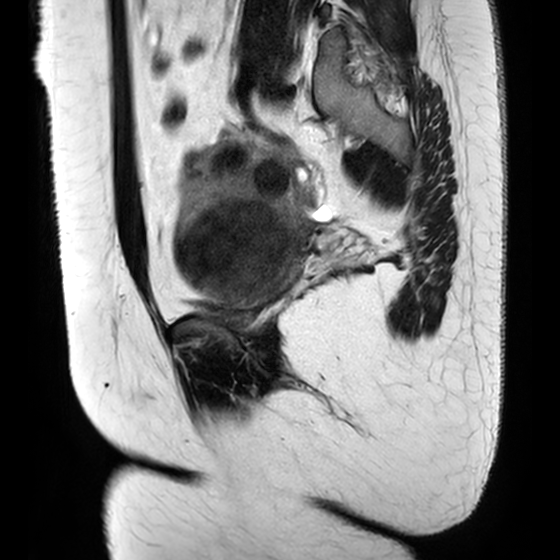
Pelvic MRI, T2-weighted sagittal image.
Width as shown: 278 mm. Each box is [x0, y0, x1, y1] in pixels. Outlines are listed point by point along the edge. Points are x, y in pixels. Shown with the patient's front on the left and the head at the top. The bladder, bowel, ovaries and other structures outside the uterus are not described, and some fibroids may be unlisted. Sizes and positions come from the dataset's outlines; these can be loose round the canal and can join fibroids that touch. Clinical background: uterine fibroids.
The slice passes through the lateral part of the uterus, away from the endometrium. At least four myomas are seen. Myoma 1 at (234, 249): 56 x 49 mm. Myoma 2 at (272, 179): 20 x 18 mm, intramural. Myoma 3 at (232, 156): 21 x 13 mm. Myoma 4 at (190, 159): 15 x 9 mm, intramural/subserosal. All are T2 hypointense to the myometrium.